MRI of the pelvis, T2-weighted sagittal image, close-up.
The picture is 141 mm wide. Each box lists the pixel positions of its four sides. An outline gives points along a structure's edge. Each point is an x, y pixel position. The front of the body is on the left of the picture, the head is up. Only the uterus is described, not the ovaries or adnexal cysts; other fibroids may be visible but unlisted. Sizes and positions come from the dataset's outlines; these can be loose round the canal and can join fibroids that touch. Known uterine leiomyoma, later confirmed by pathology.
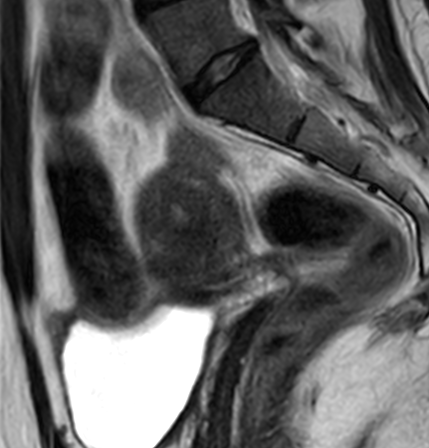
This image runs through the edge of the endometrial canal.
The whole uterus is seen at box left=135, top=165, right=246, bottom=294.
The endometrium is seen at box left=173, top=204, right=187, bottom=223.